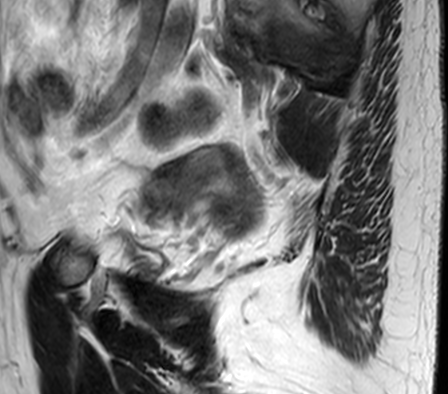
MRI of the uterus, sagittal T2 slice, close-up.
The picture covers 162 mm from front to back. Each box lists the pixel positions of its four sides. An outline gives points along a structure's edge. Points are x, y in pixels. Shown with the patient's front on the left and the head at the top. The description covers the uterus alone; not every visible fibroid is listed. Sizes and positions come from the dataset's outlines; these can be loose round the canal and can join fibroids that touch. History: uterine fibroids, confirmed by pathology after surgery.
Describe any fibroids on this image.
A 4.6 x 3.5 cm leiomyoma is seen. This slice cuts it off-center.
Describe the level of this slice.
Level: through a fibroid, away from the endometrium.
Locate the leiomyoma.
Box left=140, top=144, right=264, bottom=240.